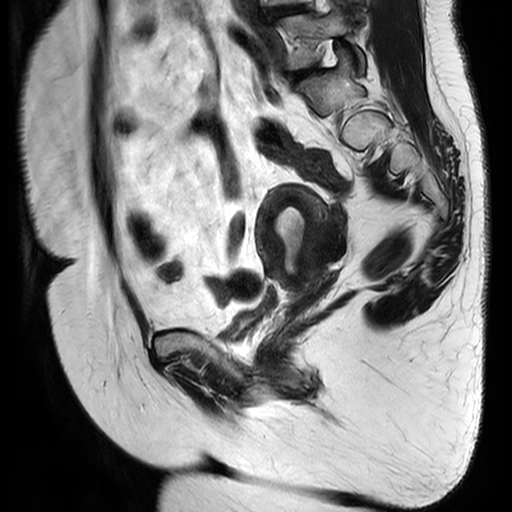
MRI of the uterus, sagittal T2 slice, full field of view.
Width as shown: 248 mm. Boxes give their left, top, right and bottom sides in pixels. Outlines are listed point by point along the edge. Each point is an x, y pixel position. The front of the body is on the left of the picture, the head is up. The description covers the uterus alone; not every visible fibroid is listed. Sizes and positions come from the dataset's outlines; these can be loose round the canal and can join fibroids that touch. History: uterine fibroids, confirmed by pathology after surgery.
This image runs through the endometrial canal. A 21 x 15 mm intramural/subserosal fibroid is seen low in the posterior body, near the isthmus. It lies mostly within the myometrium and has a subserosal part. It is hypointense to the myometrium on T2.
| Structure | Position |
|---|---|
| uterus | outline (281, 185) (304, 186) (325, 204) (340, 205) (347, 218) (345, 252) (327, 265) (326, 275) (298, 290) (285, 290) (267, 275) (256, 246) (259, 207) (268, 191) |
| endometrial and endocervical canal | outline (290, 206) (302, 217) (303, 234) (292, 264) (295, 273) (288, 274) (284, 266) (285, 243) (274, 228) (274, 220) (282, 210) |
| fibroid | outline (327, 232) (336, 232) (344, 238) (345, 252) (335, 261) (319, 261) (307, 255) (305, 249) (308, 243) (314, 237) |